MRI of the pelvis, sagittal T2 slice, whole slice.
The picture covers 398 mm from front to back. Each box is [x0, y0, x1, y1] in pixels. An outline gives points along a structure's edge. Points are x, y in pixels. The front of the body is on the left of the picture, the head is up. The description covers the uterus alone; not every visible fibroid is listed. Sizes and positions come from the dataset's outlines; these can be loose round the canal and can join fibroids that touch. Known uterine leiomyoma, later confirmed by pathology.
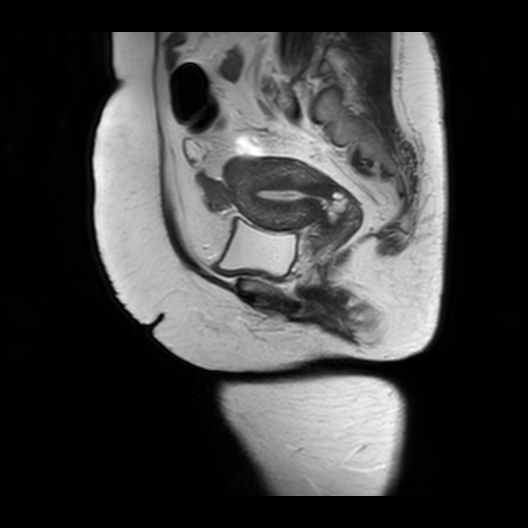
The plane lies through the endometrial canal. An intramural myoma at the posterior fundus measures 28 x 20 mm. It is about isointense to the myometrium on T2. A 10 mm nabothian cyst is seen.
The whole uterus is seen at outline 235,155 288,156 309,164 337,181 353,196 349,209 334,225 330,225 322,216 293,231 261,228 229,203 222,167.
The endometrial and endocervical canal lies at outline 259,191 298,191 301,194 319,197 328,201 342,201 346,199 348,199 348,201 344,205 345,209 336,213 337,218 333,222 327,211 321,208 320,204 314,199 298,198 289,201 272,201 257,197 254,194 255,192.
The myoma lies at outline 233,158 242,158 258,162 258,164 236,185 229,182 224,174 224,166.
The nabothian cyst is seen at box [332, 192, 344, 197].